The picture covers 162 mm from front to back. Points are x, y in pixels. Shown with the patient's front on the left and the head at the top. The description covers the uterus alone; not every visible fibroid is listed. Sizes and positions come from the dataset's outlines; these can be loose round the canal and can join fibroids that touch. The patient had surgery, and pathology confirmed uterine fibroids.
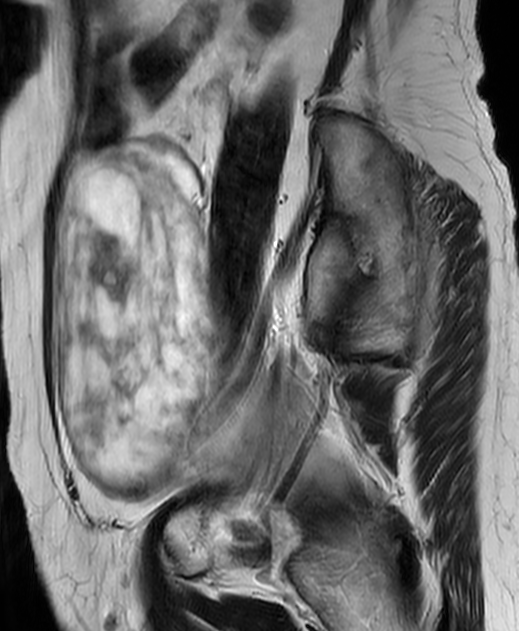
MRI of the uterus, sagittal T2-weighted image, cropped.
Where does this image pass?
Level: through fibroid tissue at the edge of the uterus.
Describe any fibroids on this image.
A fibroid measures 11.3 x 5.3 cm. This slice cuts it off-center. It has heterogeneous T2 signal.
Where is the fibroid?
(130, 268).